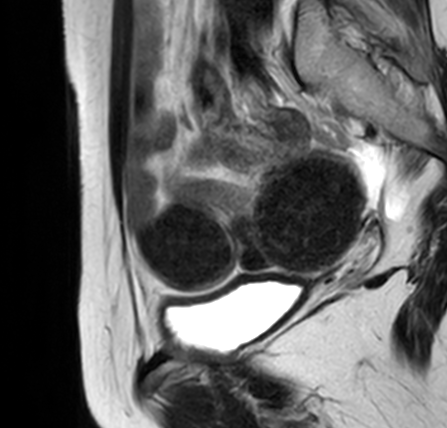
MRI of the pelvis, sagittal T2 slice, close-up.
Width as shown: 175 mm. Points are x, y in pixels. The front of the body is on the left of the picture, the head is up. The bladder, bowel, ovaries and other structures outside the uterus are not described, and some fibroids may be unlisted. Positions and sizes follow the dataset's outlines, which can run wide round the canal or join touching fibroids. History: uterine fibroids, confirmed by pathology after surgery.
Findings: The plane lies through the lateral part of the uterus. At least two myomas are seen. Myoma 1 at (304, 219): 5.6 x 4.2 cm. Myoma 2 at (186, 247): 3.8 x 3.0 cm, intramural/subserosal. Both are T2 hypointense to the myometrium.
Impression: Uterine myomas; the largest on this image measures 5.6 x 4.2 cm.